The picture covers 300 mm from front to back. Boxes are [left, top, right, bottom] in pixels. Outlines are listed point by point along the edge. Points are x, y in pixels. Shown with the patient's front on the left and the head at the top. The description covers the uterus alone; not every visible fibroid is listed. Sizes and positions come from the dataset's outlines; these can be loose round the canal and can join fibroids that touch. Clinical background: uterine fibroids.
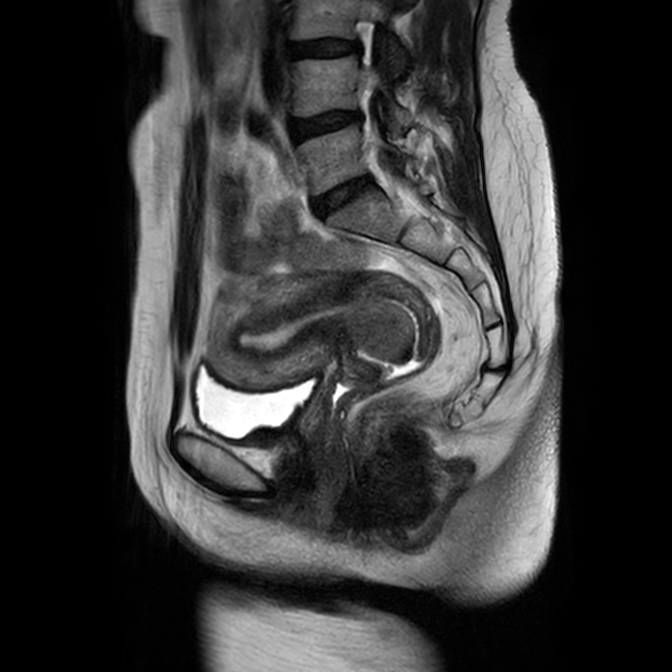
MRI of the female pelvis, sagittal T2-weighted image, whole slice.
The slice passes through the endometrial and endocervical canals. The uterus lies anteverted. There is a 36 x 27 mm fibroid.
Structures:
- Whole uterus: box [207, 269, 432, 387]
- Endometrium: outline 353,303 349,308 340,312 307,321 282,345 273,349 265,350 252,345 246,346 240,341 242,334 265,333 277,329 285,323
- Endometrial and endocervical canal: outline 381,298 390,298 403,303 413,312 418,319 417,358 414,365 409,370 385,372 374,362 366,360 356,353 355,348 377,361 396,366 407,363 413,357 415,343 415,328 413,318 409,315 404,307
- Fibroid: box [344, 297, 414, 365]